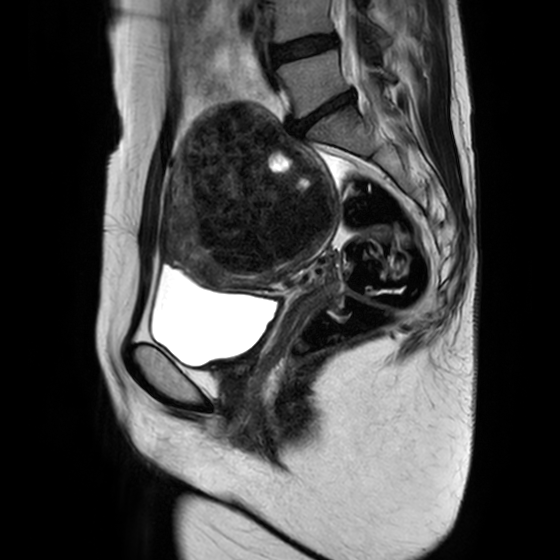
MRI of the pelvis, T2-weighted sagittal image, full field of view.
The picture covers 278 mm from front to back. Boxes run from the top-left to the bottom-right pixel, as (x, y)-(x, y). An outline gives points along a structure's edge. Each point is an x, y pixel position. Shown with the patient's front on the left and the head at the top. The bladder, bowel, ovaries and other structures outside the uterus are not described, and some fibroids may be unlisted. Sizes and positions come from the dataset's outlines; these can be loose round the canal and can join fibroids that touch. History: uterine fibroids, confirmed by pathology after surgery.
The slice passes through the lateral part of the uterus. An 84 x 70 mm intramural/subserosal fibroid is seen. It lies mostly within the myometrium and has a subserosal part. On T2 it is hypointense relative to the myometrium.
[{"name": "whole uterus", "at": "outline (242, 102) (258, 104) (276, 116) (320, 159) (338, 193) (338, 224) (322, 252) (283, 281) (267, 286) (212, 284) (175, 259) (168, 239) (167, 188) (182, 137) (206, 107)"}, {"name": "fibroid", "at": "outline (238, 105) (263, 116) (315, 163) (332, 204) (327, 228) (292, 257) (257, 273) (232, 272) (205, 252) (194, 219) (187, 170) (195, 130) (215, 112)"}]